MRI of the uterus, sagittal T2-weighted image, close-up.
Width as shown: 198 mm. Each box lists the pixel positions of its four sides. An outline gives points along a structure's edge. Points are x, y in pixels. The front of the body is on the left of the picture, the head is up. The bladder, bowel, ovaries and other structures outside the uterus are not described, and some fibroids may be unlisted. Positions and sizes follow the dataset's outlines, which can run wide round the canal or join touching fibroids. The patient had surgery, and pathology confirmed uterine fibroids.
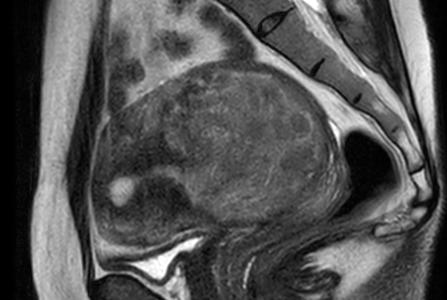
The plane lies through the uterine canal. A fibroid measures 82 x 69 mm.
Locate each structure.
The uterus with any fibroids is seen at box left=90, top=62, right=346, bottom=248.
The uterine canal lies at outline (157, 163) (171, 163) (175, 165) (181, 177) (181, 184) (174, 178) (151, 178) (141, 183) (121, 204) (110, 204) (105, 192) (105, 186) (111, 178) (117, 177) (118, 175) (122, 178) (136, 177) (147, 172) (149, 166).
The fibroid is seen at box left=166, top=70, right=334, bottom=223.